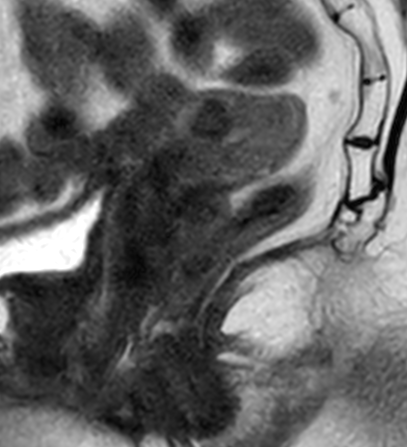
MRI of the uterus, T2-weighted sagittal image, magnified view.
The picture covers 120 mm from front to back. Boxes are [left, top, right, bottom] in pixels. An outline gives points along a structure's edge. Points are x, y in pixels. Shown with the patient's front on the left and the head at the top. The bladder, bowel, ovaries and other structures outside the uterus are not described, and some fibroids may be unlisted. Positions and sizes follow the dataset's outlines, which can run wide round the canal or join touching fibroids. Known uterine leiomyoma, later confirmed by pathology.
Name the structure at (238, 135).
Endometrial canal.
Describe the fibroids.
A fibroid in the anterior body just below the fundus at (209, 118) measures 14 x 10 mm. On T2 it is hypointense relative to the myometrium.
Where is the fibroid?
Box [192, 97, 228, 141].
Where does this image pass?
The plane lies through the edge of the endometrial canal.